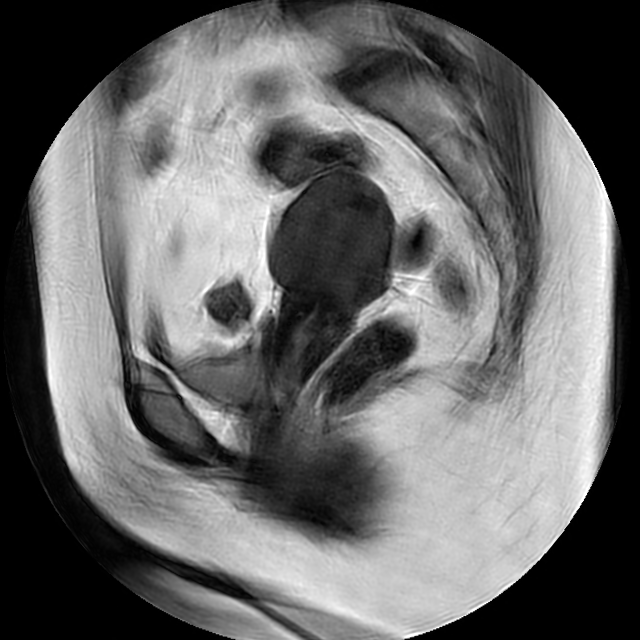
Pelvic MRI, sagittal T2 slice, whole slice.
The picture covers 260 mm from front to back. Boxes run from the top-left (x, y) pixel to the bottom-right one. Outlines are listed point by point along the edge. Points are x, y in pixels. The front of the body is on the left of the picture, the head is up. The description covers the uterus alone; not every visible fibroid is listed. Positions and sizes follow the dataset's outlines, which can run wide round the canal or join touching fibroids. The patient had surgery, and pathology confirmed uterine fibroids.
Level: through the cervix and its canal but beside the endometrium. A 12 x 9 mm intramural fibroid is seen. On T2 it is hypointense relative to the myometrium.
The uterus with any fibroids lies at box (267, 171) to (393, 367).
The endocervical canal occupies outline 316,308 315,313 304,327 304,331 309,335 305,347 296,362 286,361 285,357 292,352 294,346 294,331 312,314.
The fibroid occupies box (349, 193) to (377, 211).